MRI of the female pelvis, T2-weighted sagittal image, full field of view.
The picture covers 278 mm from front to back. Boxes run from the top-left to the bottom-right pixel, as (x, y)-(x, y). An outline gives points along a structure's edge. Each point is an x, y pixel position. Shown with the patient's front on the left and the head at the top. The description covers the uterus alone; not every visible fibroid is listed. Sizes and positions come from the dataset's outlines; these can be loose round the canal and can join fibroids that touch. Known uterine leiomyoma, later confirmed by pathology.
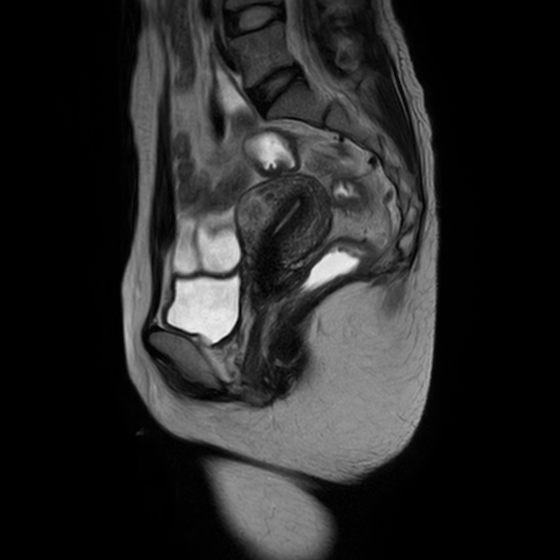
The slice passes through the body of the uterus and its endometrium. There is a 21 x 18 mm intramural/subserosal fibroid in the anterior body just above the isthmus. It bulges the serosal contour. It has intermediate T2 signal.
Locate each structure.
Uterus: box (236, 175)-(329, 289).
The endometrium is seen at outline (298, 199) (299, 203) (295, 211) (283, 222) (275, 233) (273, 234) (278, 224) (294, 206).
The fibroid occupies box (238, 192)-(273, 233).